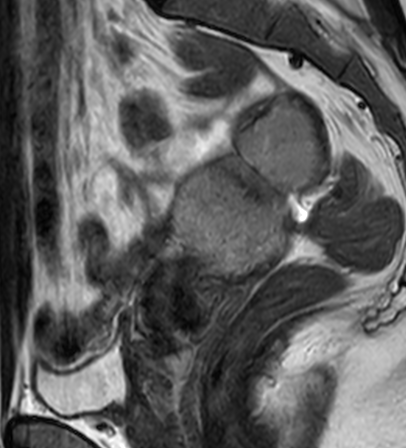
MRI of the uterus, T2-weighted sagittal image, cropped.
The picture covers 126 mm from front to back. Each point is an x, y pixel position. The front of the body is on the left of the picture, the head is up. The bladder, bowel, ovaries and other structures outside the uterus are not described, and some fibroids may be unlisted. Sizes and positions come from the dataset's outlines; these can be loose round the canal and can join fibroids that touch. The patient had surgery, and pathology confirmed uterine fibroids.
This image runs through the endocervical canal, with the endometrium out of plane. There is a 33 x 29 mm leiomyoma.